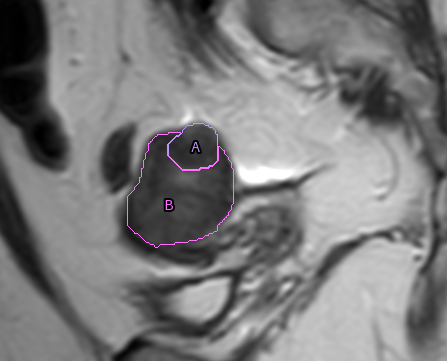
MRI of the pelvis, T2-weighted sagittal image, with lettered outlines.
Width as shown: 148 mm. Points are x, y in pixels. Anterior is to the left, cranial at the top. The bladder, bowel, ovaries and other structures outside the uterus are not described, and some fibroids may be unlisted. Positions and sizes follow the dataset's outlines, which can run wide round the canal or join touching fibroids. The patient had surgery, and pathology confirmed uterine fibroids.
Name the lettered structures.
A: myoma
B: myometrium
This image runs through the lateral part of the uterus, away from the endometrium. An 18 x 16 mm intramural/subserosal myoma is seen at (196, 146). It is T2 isointense to the myometrium.